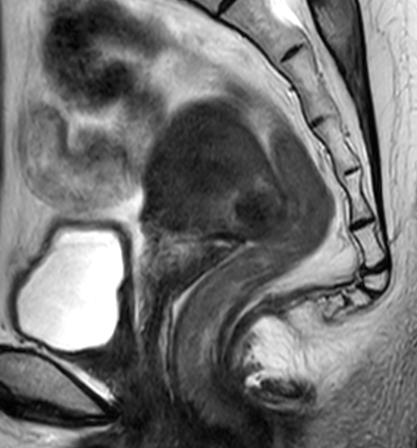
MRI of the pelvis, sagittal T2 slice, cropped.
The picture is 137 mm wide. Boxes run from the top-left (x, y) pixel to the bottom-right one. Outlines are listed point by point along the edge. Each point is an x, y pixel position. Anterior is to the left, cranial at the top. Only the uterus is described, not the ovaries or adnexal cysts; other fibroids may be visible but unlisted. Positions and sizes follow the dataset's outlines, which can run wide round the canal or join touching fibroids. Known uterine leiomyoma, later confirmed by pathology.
Level: through the lateral part of the uterus, away from the endometrium. An intramural fibroid at (253, 207) measures 1.5 x 1.4 cm.